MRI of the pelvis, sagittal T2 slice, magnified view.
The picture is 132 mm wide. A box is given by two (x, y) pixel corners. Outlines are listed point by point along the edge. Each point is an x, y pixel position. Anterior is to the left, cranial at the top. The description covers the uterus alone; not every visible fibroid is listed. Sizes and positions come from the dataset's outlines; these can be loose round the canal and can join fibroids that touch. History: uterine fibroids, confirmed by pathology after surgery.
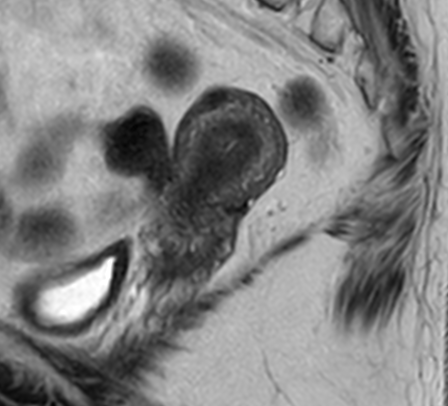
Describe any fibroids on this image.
An 8 x 5 mm leiomyoma is seen in the anterior fundus at (217, 94). It is larger on neighboring slices.
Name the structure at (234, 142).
Endometrium.
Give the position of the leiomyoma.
Box (203, 87)-(226, 107).
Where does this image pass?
Level: through the edge of the endometrial canal.